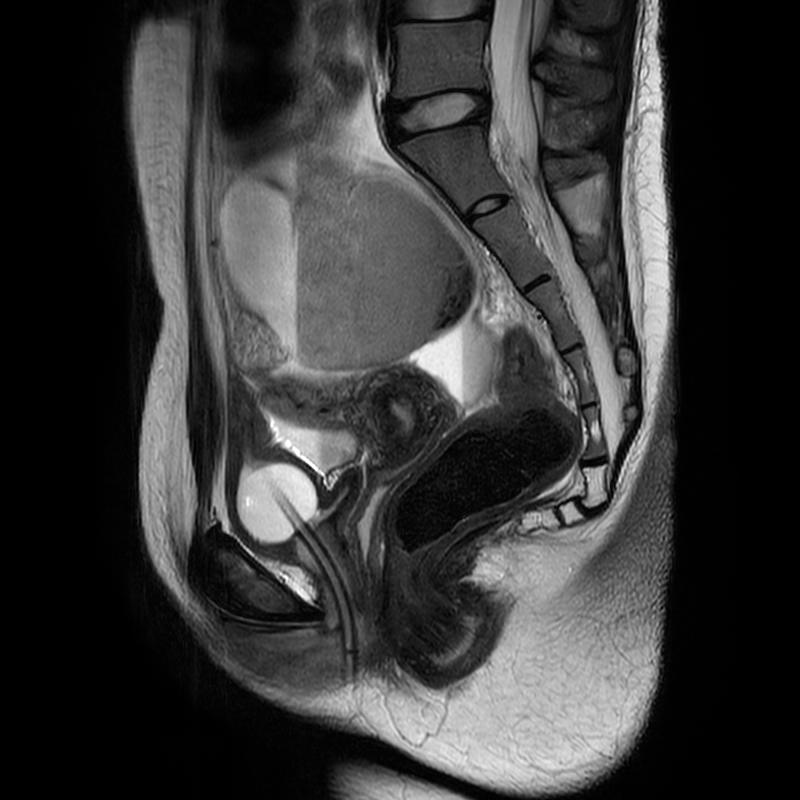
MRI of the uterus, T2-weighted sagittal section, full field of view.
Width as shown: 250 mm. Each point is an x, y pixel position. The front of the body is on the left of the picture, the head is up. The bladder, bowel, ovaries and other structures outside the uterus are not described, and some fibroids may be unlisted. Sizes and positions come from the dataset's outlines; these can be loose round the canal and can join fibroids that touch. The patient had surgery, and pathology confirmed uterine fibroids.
Level: through the cervix and its canal but beside the endometrium.
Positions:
- Myometrium: (362, 405)
- Endocervical canal: (406, 413)